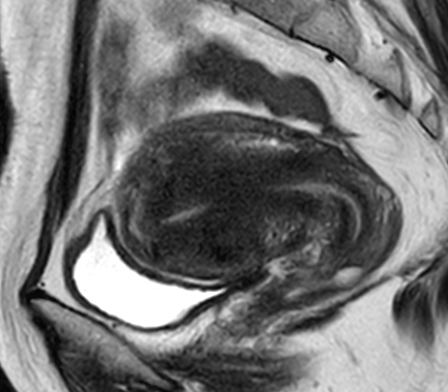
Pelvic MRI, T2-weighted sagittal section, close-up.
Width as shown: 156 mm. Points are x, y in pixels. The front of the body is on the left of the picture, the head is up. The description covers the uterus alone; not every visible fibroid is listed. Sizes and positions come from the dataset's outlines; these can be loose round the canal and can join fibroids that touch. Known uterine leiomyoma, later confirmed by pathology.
Level: through the endometrial canal. An intramural leiomyoma in the anterior body measures 1.9 x 1.7 cm. It is T2 hypointense to the myometrium.
[{"name": "myometrium", "at": "(229, 160)"}, {"name": "endocervical canal", "at": "(357, 217)"}, {"name": "endometrial canal", "at": "(189, 213)"}, {"name": "leiomyoma", "at": "(230, 237)"}]